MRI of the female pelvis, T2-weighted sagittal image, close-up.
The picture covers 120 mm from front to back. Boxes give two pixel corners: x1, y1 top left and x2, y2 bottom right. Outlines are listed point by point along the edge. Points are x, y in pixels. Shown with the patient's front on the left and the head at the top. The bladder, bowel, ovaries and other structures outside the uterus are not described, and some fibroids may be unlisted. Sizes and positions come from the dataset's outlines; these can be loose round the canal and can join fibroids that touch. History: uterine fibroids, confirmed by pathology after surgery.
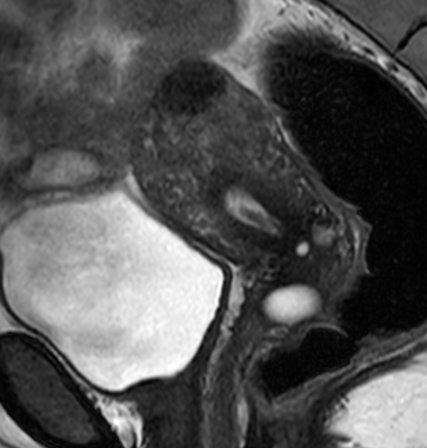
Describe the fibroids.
A fibroid in the posterior fundus at (195, 83) measures 2.2 x 1.5 cm. It is hypointense to the myometrium on T2.
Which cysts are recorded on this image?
There are nabothian cysts, up to 1.7 cm.
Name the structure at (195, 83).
Fibroid.
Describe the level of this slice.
This image runs through the body of the uterus and its endometrium.
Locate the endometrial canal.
Outline 233,185 241,188 278,221 281,231 279,235 269,233 228,210 226,197.